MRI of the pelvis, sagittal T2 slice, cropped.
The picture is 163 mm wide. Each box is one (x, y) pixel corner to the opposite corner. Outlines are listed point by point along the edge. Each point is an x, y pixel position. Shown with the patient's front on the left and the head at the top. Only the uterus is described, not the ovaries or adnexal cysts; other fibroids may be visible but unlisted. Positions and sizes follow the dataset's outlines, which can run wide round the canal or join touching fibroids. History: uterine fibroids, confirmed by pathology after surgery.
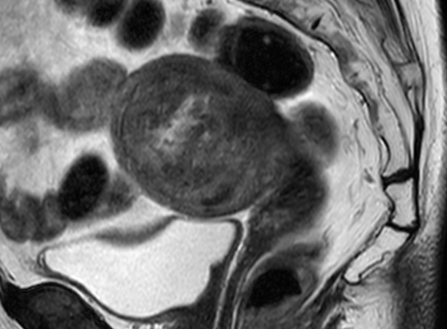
The plane lies through the lateral part of the uterus. There is a 5.5 x 4.9 cm fibroid. It has heterogeneous T2 signal.
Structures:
- Whole uterus: box (109, 55) to (322, 229)
- Fibroid: box (122, 72) to (266, 204)